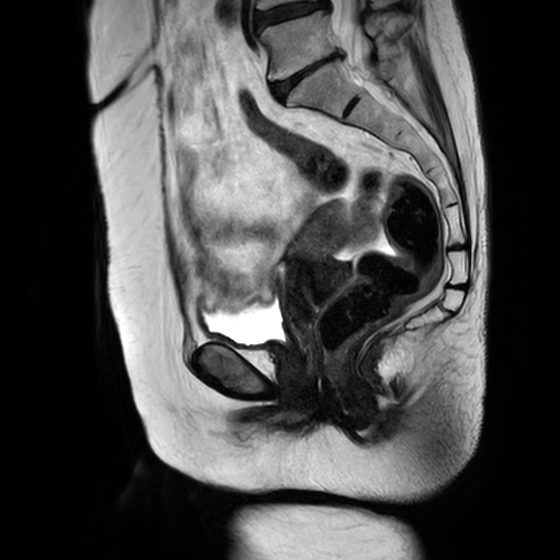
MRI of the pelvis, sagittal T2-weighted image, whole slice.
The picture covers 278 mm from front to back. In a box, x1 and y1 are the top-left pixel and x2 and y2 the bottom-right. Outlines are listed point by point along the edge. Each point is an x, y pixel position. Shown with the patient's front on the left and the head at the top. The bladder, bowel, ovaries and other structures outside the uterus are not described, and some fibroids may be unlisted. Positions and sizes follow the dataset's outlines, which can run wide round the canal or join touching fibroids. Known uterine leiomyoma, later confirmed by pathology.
The plane lies through the cervix and its canal but beside the endometrium. A 4 x 2 mm myoma is seen.
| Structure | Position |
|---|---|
| whole uterus | box x1=278 y1=198 x2=354 y2=335 |
| endocervical canal | outline 302,286 308,288 312,292 310,298 313,303 319,307 317,313 301,290 |
| myoma | box x1=326 y1=233 x2=330 y2=239 |